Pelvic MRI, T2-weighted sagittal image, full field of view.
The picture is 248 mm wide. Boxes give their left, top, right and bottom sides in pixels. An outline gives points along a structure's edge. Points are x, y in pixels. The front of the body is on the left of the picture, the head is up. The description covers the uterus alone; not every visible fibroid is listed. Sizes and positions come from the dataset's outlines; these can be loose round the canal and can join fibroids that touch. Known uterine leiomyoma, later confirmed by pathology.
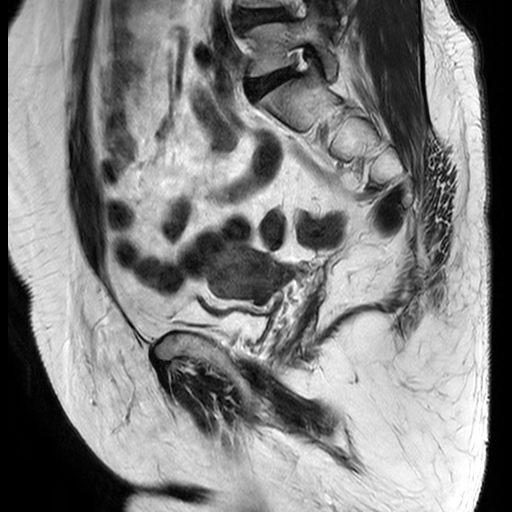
The plane lies through the lateral part of the uterus, away from the endometrium. A 4 x 4 mm intramural fibroid is seen at (255, 265).